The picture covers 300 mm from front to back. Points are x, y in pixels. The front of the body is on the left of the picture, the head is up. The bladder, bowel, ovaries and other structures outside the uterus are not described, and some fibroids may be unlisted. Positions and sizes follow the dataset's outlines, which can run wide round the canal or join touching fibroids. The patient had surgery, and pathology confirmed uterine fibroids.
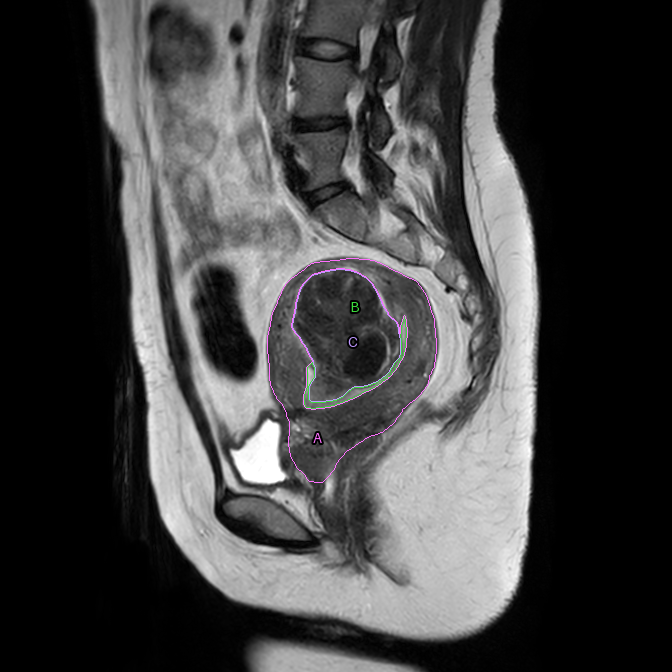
Pelvic MRI, T2-weighted sagittal image, with some structures outlined and lettered.
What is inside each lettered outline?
A: myometrium
B: endometrium
C: fibroid
Level: through the endometrial canal. There is a 6.1 x 5.2 cm submucosal fibroid. It borders the endometrium but lies partly within the myometrium.